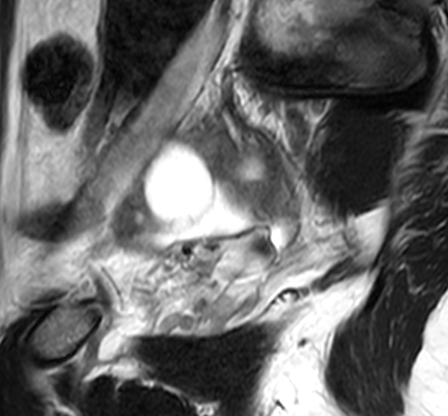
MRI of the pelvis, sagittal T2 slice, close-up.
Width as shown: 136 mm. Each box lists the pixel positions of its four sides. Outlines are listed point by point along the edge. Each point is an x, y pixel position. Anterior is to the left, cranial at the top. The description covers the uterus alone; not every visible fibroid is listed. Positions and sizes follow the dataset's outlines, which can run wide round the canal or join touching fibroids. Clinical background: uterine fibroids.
This image runs through a fibroid, away from the endometrium. There is a 28 x 21 mm fibroid at (250, 174). It has heterogeneous T2 signal.